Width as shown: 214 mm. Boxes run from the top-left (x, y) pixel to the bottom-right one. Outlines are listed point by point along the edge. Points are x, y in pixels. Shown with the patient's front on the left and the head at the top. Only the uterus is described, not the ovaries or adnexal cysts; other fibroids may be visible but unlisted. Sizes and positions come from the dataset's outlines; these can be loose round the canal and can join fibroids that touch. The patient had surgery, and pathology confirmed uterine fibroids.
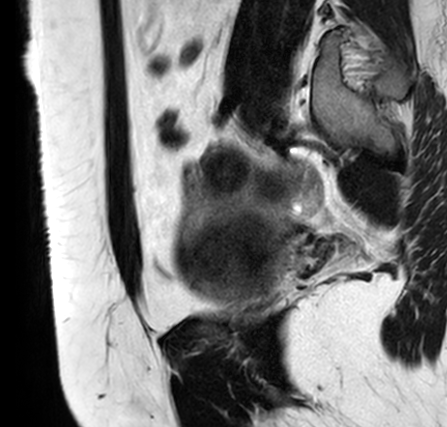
Pelvic MRI, T2-weighted sagittal section.
The slice passes through the lateral part of the uterus, away from the endometrium. This slice shows at least three myomas. Myoma 1: 44 x 40 mm. Myoma 2: 26 x 23 mm, intramural/subserosal. Myoma 3: 20 x 12 mm, intramural. All are hypointense to the myometrium on T2. Myoma 1 is larger on neighboring slices.
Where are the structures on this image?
The uterus is seen at box (172, 139) to (323, 300).
Myoma 1: box (186, 210) to (275, 291).
Myoma 2: box (199, 143) to (249, 193).
Myoma 3 is seen at box (256, 168) to (284, 201).